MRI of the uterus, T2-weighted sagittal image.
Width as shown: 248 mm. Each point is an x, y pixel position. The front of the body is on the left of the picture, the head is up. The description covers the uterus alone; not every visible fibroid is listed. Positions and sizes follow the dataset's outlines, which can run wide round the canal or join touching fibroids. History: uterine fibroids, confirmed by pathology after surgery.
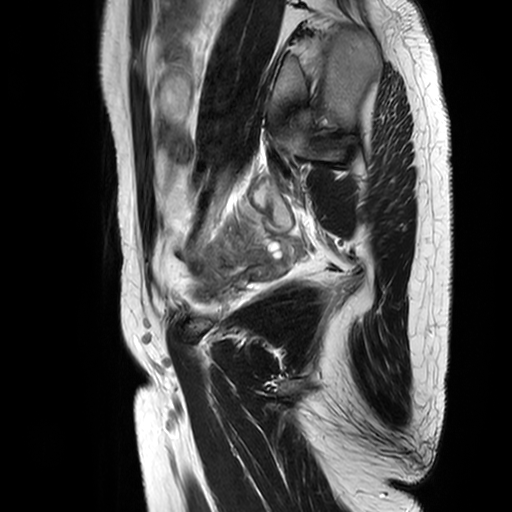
Level: through the lateral part of the uterus, away from the endometrium.
The myometrium lies at (227, 265).